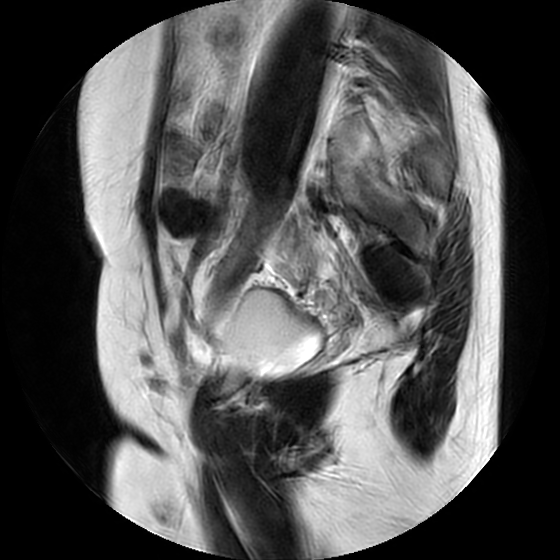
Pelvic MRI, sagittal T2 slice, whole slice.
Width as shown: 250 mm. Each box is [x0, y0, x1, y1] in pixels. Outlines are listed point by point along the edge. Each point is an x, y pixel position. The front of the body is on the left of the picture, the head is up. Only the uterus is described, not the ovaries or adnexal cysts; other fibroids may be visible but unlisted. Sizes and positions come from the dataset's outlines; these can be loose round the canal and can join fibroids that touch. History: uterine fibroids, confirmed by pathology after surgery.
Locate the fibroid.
Box [158, 187, 213, 240].
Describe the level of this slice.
This image runs through a fibroid, away from the endometrium.
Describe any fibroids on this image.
There is a 2.6 x 2.2 cm fibroid at (186, 216). On T2 it is hypointense relative to the myometrium.